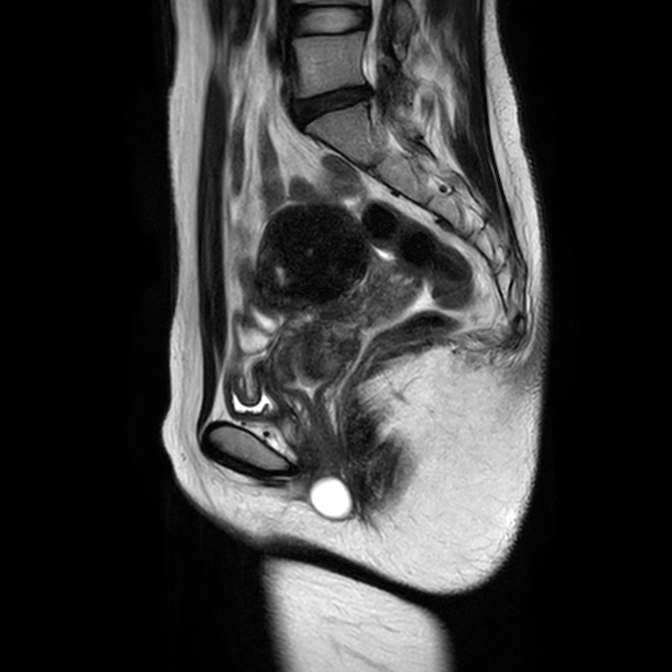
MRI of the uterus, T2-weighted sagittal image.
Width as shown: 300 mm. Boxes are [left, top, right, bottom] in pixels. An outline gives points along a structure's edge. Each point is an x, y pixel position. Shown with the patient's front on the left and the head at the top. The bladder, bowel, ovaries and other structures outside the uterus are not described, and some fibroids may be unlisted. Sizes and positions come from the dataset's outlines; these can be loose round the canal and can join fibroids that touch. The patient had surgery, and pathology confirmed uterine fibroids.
The plane lies through the cervix and its canal but beside the endometrium. There is a 54 x 47 mm subserosal fibroid. It is mostly exophytic. On T2 it is hypointense relative to the myometrium.